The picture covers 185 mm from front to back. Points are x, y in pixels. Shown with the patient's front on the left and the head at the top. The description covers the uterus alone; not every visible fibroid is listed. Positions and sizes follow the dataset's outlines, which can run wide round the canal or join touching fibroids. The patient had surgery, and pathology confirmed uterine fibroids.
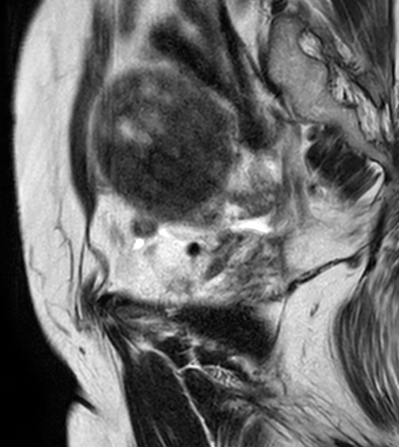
Pelvic MRI, sagittal T2-weighted image, magnified view.
This image runs through the lateral part of the uterus, away from the endometrium. An intramural leiomyoma measures 6.4 x 5.0 cm. It reaches the serosa. It is heterogeneous on T2, with areas of lower and higher signal.
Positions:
- Myometrium: (209, 212)
- Leiomyoma: (159, 147)